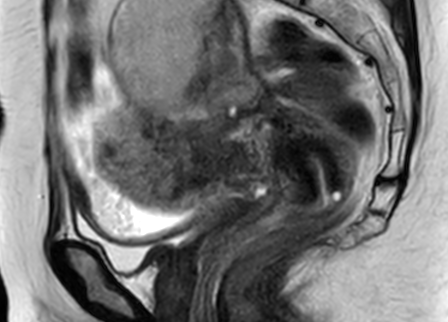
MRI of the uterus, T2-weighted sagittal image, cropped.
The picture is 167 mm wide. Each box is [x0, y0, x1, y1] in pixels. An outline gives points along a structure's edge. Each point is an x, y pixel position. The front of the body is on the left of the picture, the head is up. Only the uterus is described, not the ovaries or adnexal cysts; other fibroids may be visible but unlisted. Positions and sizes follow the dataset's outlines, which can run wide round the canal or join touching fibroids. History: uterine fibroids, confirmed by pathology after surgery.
The slice passes through the endocervical canal, with the endometrium out of plane. There is a nabothian cyst of 5 mm.
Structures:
- Whole uterus: outline 126,106 169,124 290,107 346,141 354,162 351,186 339,201 316,207 292,202 274,183 245,181 169,213 142,208 107,183 94,159 95,123
- Endocervical canal: outline 314,154 317,154 321,160 326,191 334,202 316,205 318,199 317,183 306,162
- Nabothian cyst: box [331, 191, 341, 201]